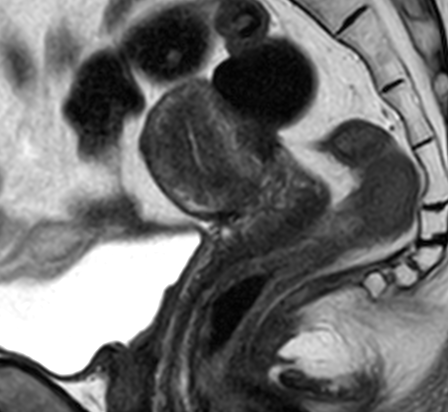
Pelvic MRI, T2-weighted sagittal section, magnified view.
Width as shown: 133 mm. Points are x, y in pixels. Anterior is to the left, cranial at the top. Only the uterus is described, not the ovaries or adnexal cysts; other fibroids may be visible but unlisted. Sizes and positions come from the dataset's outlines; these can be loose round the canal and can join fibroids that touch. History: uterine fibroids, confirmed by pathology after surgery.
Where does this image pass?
The plane lies through the myometrium, at the margin of the endometrial canal.
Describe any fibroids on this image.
A 1.4 x 1.0 cm intramural/subserosal leiomyoma is seen in the posterior isthmus at (256, 137). It bulges the serosal contour. It is T2 hypointense to the myometrium.
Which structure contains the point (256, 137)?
Leiomyoma.
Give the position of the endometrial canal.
(191, 134).